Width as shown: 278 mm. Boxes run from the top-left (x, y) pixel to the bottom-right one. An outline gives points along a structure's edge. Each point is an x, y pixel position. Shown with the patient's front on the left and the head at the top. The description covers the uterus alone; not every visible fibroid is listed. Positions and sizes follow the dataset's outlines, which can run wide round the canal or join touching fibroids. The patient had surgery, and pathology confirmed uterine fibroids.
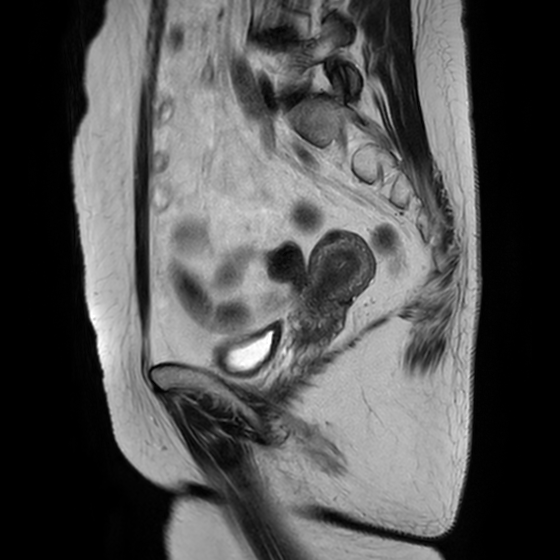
MRI of the female pelvis, sagittal T2 slice.
This image runs through the myometrium, at the margin of the endometrial canal. An 8 x 5 mm fibroid is seen in the anterior fundus at (334, 234). It is larger on neighboring slices.